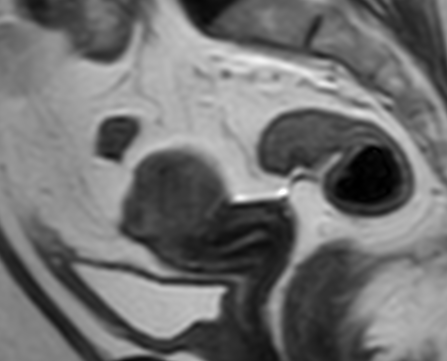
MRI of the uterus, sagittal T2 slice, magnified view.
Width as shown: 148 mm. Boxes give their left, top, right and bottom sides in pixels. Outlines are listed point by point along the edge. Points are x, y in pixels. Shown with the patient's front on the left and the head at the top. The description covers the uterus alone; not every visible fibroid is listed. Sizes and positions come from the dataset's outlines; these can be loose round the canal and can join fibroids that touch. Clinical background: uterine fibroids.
Level: through the endocervical canal, with the endometrium out of plane. There is a 1.1 x 1.0 cm intramural leiomyoma. It is T2 isointense to the myometrium.
On this image:
- Whole uterus: box left=123, top=150, right=281, bottom=274
- Endocervical canal: outline (257, 230) (262, 230) (266, 235) (264, 237) (257, 237) (255, 239) (251, 239) (228, 251) (214, 251) (219, 251) (226, 246) (230, 246) (246, 235) (251, 232) (255, 232)
- Leiomyoma: box left=125, top=204, right=153, bottom=233